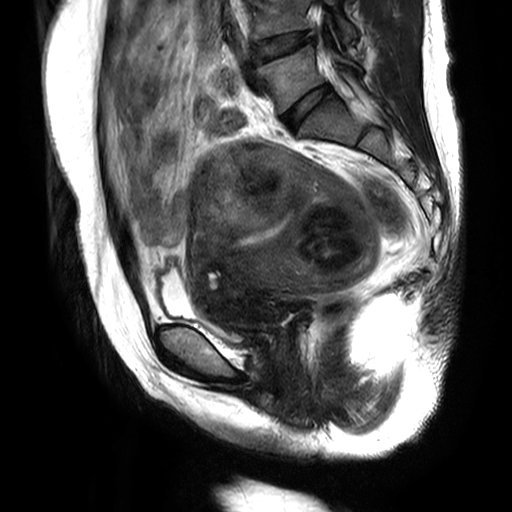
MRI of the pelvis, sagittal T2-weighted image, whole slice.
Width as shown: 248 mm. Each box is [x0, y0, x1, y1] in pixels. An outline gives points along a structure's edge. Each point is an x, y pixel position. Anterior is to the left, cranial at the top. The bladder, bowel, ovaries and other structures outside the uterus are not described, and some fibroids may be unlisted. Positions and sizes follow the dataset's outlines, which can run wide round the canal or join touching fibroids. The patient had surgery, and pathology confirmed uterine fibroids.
Level: through the endometrial canal. At least two myomas are seen. Myoma 1 at (329, 241): 35 x 34 mm, intramural. Myoma 2 at (258, 186): 25 x 24 mm, high in the anterior body, near the fundus. Both are T2 hypointense to the myometrium. The endometrium is about 3 mm thick on this image. At least three nabothian cysts are seen, the largest 4 mm.